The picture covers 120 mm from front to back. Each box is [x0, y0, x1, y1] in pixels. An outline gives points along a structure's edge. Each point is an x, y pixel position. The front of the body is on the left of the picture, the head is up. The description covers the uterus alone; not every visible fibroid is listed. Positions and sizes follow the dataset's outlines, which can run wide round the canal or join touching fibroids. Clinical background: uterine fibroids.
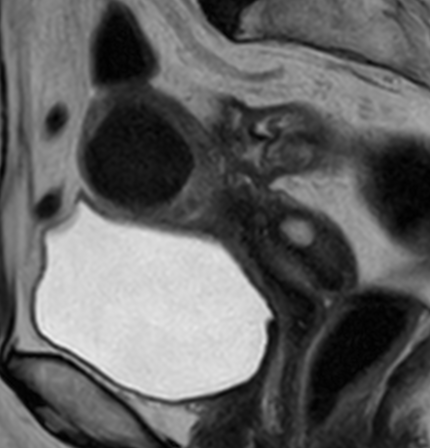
MRI of the female pelvis, T2-weighted sagittal section, magnified view.
The slice passes through the endocervical canal, with the endometrium out of plane. An intramural myoma measures 31 x 28 mm. On T2 it is hypointense relative to the myometrium. A 10 mm nabothian cyst is seen.
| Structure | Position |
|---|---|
| uterus with any fibroids | outline 118,88 157,89 185,105 233,159 253,162 271,189 337,226 347,242 349,276 310,337 290,326 232,237 125,210 84,184 82,120 96,95 |
| endocervical canal | outline 264,237 290,253 322,289 331,292 326,306 321,306 305,289 274,269 266,257 |
| myoma | box [85, 105, 193, 205] |
| nabothian cyst | box [281, 217, 314, 245] |